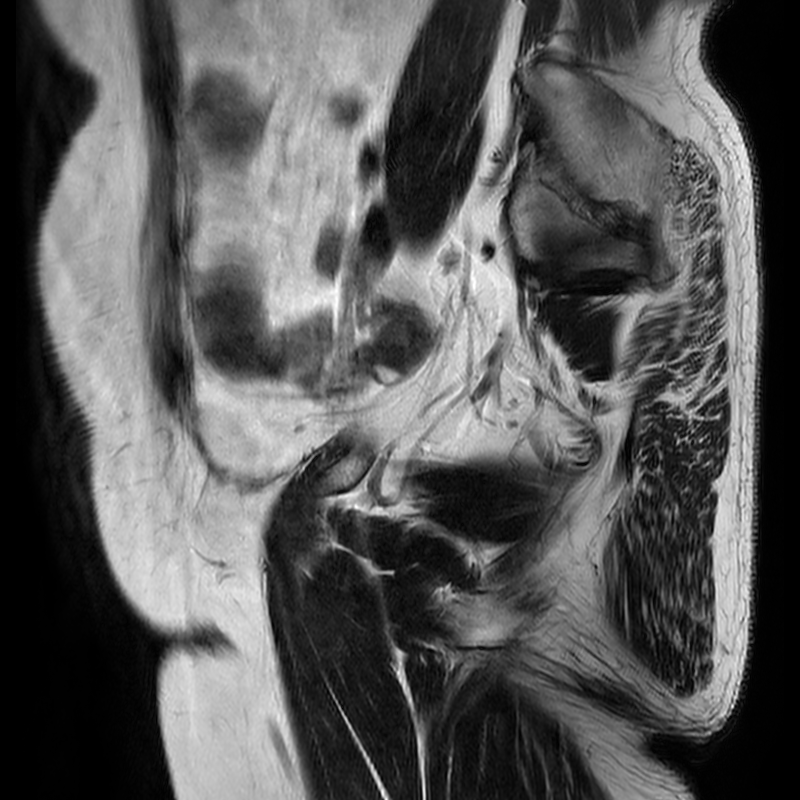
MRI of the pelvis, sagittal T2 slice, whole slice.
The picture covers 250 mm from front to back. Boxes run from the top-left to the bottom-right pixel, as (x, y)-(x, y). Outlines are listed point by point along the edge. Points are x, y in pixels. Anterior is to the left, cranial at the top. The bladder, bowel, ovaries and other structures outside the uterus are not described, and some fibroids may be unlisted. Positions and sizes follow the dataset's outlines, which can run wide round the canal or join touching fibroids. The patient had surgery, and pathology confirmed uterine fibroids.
The plane lies through the lateral part of the uterus, away from the endometrium.
The uterus is seen at outline (374, 301) (417, 306) (427, 321) (433, 339) (433, 346) (404, 376) (380, 365) (377, 368) (382, 382) (368, 374) (354, 373) (353, 361) (349, 358) (351, 352) (375, 334) (372, 317).